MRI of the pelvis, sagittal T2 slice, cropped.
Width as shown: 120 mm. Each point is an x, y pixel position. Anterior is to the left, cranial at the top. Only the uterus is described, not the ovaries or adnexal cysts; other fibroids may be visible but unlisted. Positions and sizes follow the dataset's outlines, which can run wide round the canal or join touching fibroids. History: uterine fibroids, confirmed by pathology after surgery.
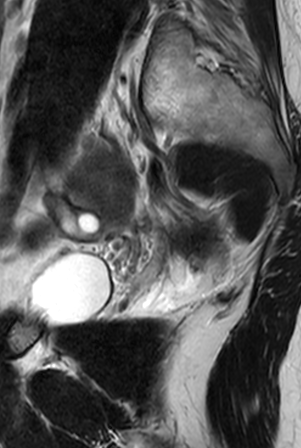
The plane lies through a fibroid, away from the endometrium. A 1.8 x 1.6 cm fibroid is seen. It is larger on neighboring slices. It is hypointense to the myometrium on T2.
Fibroid: (197, 242).